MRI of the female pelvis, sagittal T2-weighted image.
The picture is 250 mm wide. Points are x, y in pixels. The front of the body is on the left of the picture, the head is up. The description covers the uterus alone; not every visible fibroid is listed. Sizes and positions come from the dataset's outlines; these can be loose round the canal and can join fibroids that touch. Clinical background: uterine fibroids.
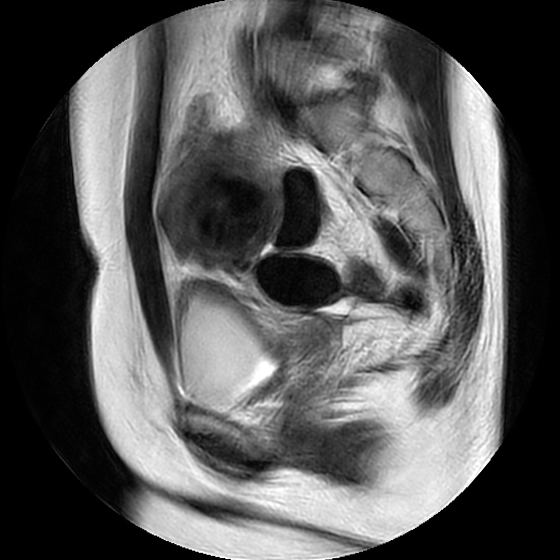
The slice passes through the lateral part of the uterus, away from the endometrium. There is a 3.8 x 3.5 cm intramural fibroid. It is hypointense to the myometrium on T2.